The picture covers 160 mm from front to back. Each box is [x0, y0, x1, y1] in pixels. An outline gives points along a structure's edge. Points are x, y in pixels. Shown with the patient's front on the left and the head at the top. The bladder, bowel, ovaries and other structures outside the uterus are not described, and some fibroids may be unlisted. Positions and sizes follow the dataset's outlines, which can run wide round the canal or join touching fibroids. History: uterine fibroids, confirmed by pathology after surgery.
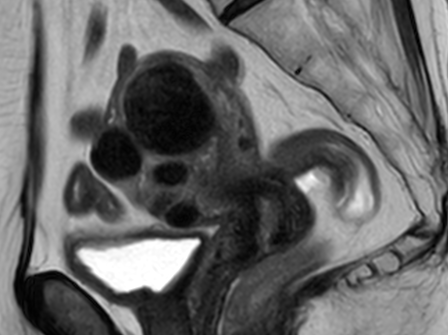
MRI of the female pelvis, sagittal T2 slice, cropped.
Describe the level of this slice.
The plane lies through the cervix and its canal but beside the endometrium.
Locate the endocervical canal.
Box [254, 196, 281, 250].
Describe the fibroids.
Five leiomyomas are recorded on this image. Leiomyoma 1 at (165, 110): 3.5 x 3.2 cm, intramural, T2 hypointense to the myometrium. Leiomyoma 2 at (115, 157): 1.9 x 1.6 cm, intramural/subserosal, T2 hypointense to the myometrium. Leiomyoma 3 at (181, 214): 1.9 x 1.3 cm, intramural/subserosal, T2 hypointense to the myometrium. Leiomyoma 4 at (172, 172): 1.3 x 1.0 cm, T2 hypointense to the myometrium. Leiomyoma 5 at (245, 142): 6 x 5 mm, intramural.